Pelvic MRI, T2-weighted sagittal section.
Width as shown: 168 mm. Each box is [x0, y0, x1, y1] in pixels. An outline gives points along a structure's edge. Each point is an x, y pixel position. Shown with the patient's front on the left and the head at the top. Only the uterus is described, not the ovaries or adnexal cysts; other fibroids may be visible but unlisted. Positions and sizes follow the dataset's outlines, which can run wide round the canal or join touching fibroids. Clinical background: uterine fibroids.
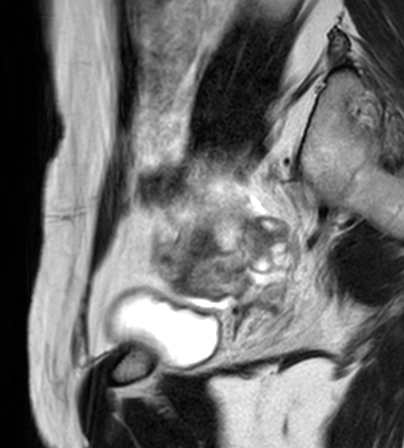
Level: through the lateral part of the uterus.
On this image:
- Uterus: outline 192,231 208,234 237,253 251,278 240,296 215,300 184,295 175,291 159,275 156,263 158,246 174,243 181,233